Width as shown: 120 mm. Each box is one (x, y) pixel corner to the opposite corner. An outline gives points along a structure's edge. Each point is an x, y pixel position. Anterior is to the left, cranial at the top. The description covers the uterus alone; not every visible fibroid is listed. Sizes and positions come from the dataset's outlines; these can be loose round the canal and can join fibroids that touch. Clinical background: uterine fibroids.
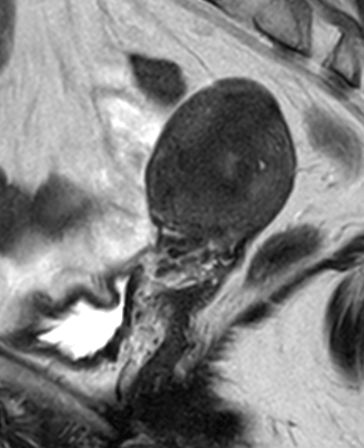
MRI of the uterus, sagittal T2 slice, close-up.
Level: through the endometrial canal.
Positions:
- Uterus: outline 226,77 253,80 274,98 294,158 287,196 247,240 241,259 229,264 204,244 157,228 146,192 146,164 171,116 199,89
- Endometrial canal: box (221, 152) to (245, 180)